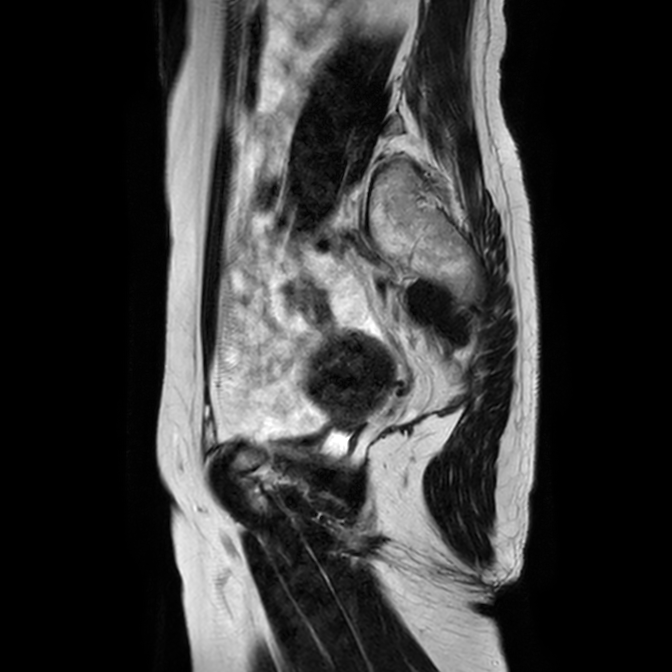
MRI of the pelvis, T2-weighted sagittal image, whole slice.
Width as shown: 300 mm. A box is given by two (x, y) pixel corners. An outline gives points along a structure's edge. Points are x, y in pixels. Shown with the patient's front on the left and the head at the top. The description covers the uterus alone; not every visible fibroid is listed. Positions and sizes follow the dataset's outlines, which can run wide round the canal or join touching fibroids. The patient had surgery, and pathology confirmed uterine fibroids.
The slice passes through fibroid tissue at the edge of the uterus. There is a 4.4 x 4.1 cm leiomyoma. It is hypointense to the myometrium on T2.
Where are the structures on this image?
The leiomyoma occupies outline (343, 330) (361, 330) (374, 337) (396, 363) (396, 378) (390, 395) (376, 411) (363, 418) (339, 417) (317, 407) (301, 381) (306, 356) (322, 340).